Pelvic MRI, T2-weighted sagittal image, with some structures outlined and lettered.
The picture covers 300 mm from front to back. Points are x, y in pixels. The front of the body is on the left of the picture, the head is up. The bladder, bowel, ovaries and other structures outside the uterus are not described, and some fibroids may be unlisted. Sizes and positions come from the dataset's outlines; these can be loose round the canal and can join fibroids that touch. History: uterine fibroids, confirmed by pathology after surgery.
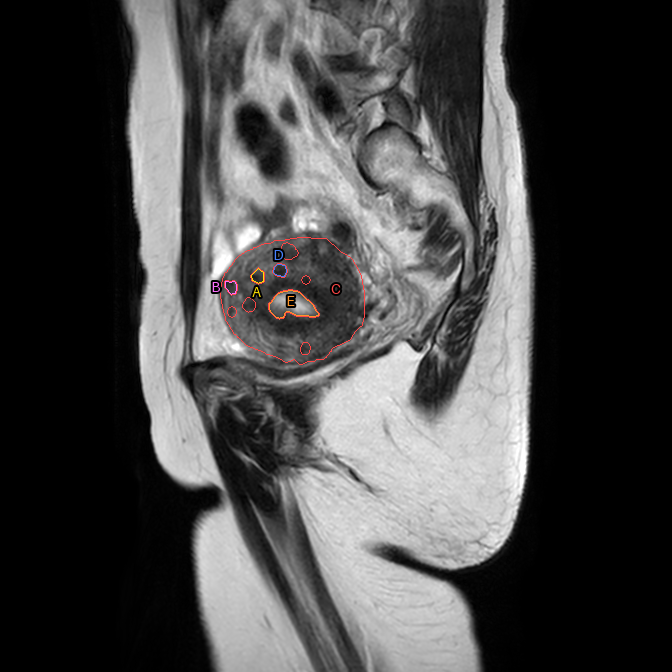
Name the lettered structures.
A: fibroid 2
B: fibroid 4
C: myometrium
D: fibroid 3
E: endometrium
This image runs through the body of the uterus and its endometrium. Eight fibroids are recorded on this image. Fibroid 1 at (288, 251): 8 x 7 mm, in the posterior body just below the fundus. Fibroid 2 at (258, 276): 7 x 6 mm, intramural, in the posterior fundus. Fibroid 3 at (280, 270): 7 x 6 mm, intramural, in the posterior body just below the fundus. Fibroid 4 at (230, 286): 7 x 5 mm, at the posterior fundus. Fibroid 5 at (249, 305): 6 x 6 mm, intramural, at the posterior fundus. Fibroid 6 at (305, 348): 5 x 4 mm, intramural, in the anterior uterine body. Fibroid 7 at (231, 311): 4 x 4 mm, intramural, at the fundus. Fibroid 8 at (305, 279): 4 x 4 mm, intramural, in the posterior uterine body.